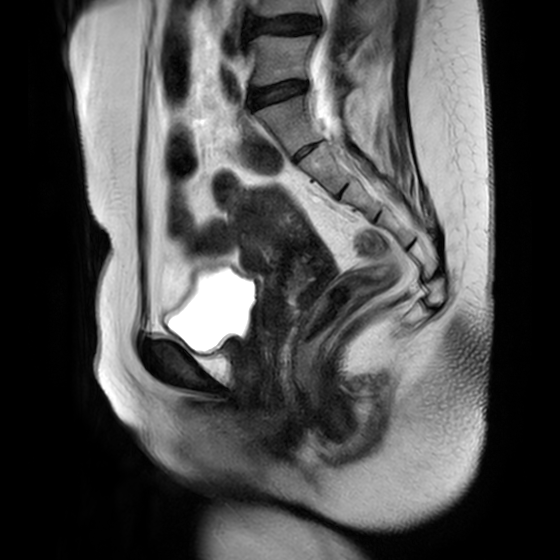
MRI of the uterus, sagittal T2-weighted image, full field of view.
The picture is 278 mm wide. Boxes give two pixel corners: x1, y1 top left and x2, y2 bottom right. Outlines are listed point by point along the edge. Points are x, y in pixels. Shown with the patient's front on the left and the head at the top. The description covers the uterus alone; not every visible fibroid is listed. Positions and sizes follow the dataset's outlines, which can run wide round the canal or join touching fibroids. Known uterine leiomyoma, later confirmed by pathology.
The slice passes through the endocervical canal and the edge of the endometrial canal. Three fibroids are recorded on this image. Fibroid 1: 1.4 x 1.2 cm, intramural/subserosal, in the anterior uterine body, T2 isointense to the myometrium. Fibroid 2: 1.2 x 0.8 cm, intramural/subserosal, in the posterior uterine body, T2 isointense to the myometrium. Fibroid 3: 7 x 6 mm, intramural, low in the posterior body, near the isthmus. Fibroid 1 bulges the serosal contour.
The uterus lies at box x1=228 y1=184 x2=335 y2=334.
The endocervical canal lies at box x1=286 y1=255 x2=313 y2=319.
The endometrial canal is seen at box x1=244 y1=206 x2=249 y2=208.
Fibroid 1 occupies box x1=240 y1=246 x2=261 y2=273.
Fibroid 2 is seen at box x1=270 y1=185 x2=284 y2=206.
Fibroid 3 occupies box x1=290 y1=214 x2=300 y2=226.